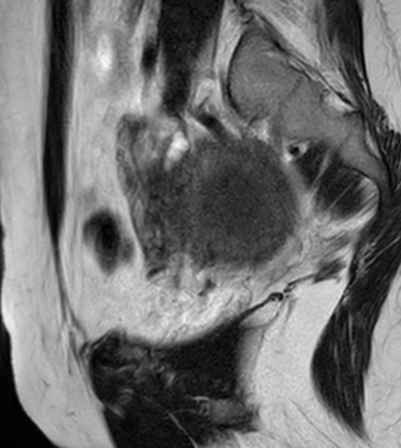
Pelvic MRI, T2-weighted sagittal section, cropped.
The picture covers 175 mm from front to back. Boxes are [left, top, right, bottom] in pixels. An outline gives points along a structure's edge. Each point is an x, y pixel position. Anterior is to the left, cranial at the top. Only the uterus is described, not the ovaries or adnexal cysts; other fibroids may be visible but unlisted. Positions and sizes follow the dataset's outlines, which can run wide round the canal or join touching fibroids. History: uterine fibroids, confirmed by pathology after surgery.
The slice passes through the lateral part of the uterus. There is a 29 x 22 mm myoma. On T2 it is hypointense relative to the myometrium.
[{"name": "uterus", "at": "outline 210,142 256,151 291,195 292,225 281,245 258,261 195,256 176,235 170,219 172,183 185,155"}, {"name": "myoma", "at": "outline 232,169 248,177 260,200 259,217 247,228 228,228 205,197 207,179"}]